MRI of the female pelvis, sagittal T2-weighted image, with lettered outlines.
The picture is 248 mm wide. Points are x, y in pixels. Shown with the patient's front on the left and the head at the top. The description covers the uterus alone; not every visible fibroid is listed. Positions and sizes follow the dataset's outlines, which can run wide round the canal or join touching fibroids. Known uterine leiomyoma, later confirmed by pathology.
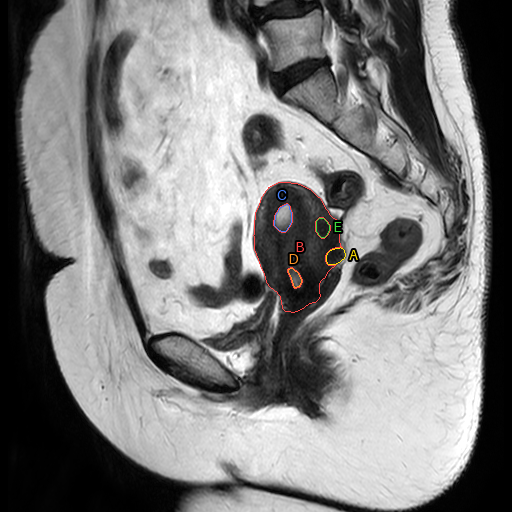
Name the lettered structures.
A: fibroid 1
B: myometrium and cervical stroma
C: endometrial canal
D: endocervical canal
E: fibroid 2
This image runs through the endometrial and endocervical canals. Size of the uterus in this plane: 6.4 x 4.4 cm, fibroids included. At least two fibroids are seen. Fibroid 1 at (334, 256): 1.1 x 0.8 cm, at the posterior isthmus. Fibroid 2 at (322, 227): 1.0 x 0.7 cm, intramural, in the posterior uterine body. Fibroid 1 is larger on neighboring slices.